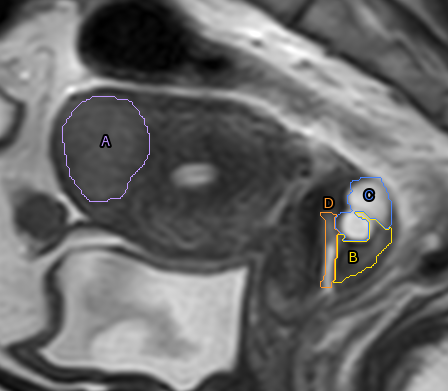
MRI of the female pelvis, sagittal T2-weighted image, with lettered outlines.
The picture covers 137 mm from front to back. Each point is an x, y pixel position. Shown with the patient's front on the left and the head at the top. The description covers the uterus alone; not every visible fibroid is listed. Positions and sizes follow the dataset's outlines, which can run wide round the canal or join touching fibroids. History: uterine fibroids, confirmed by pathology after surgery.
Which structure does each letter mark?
A: fibroid
B: myometrium and cervical stroma
C: nabothian cyst
D: endocervical canal
The plane lies along the endocervical canal and up the endometrial canal. The uterus lies anteverted. There is a 34 x 28 mm intramural fibroid in the posterior fundus. There is a nabothian cyst of 23 mm.